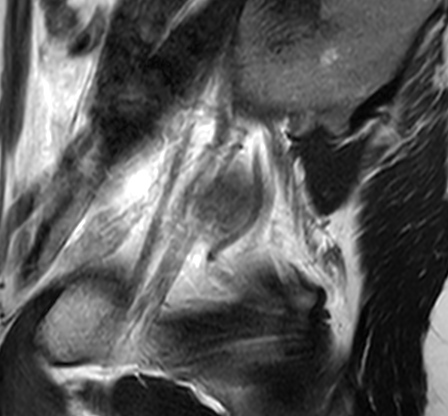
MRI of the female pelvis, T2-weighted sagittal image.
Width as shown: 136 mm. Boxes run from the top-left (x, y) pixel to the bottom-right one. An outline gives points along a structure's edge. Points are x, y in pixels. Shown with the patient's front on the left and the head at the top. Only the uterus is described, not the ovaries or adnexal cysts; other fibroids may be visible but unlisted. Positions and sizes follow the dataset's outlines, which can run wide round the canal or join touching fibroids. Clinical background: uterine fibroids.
The slice passes through the lateral part of the uterus, away from the endometrium. A 12 x 12 mm leiomyoma is seen. It is hypointense to the myometrium on T2.
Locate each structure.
The uterus is seen at box (162, 146) to (273, 245).
The leiomyoma lies at box (211, 173) to (248, 210).